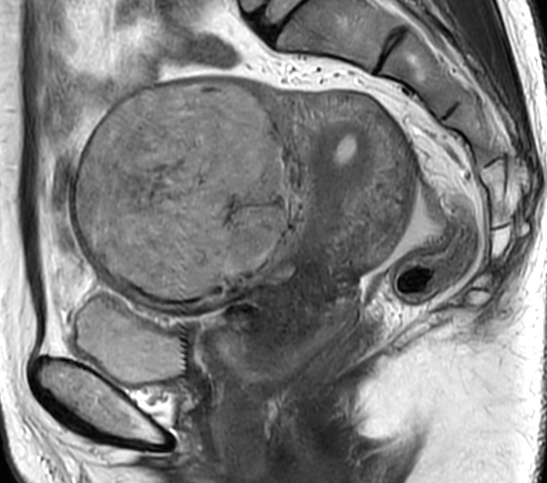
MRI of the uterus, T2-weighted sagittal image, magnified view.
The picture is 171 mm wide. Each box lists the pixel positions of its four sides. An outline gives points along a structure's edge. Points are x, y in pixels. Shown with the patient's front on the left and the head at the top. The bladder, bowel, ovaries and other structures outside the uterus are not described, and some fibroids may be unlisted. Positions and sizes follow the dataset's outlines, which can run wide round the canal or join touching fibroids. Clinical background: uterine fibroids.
The plane lies through the endometrial canal. There is a 72 x 67 mm intramural/subserosal myoma in the anterior body. It lies mostly within the myometrium and has a subserosal part. It is of intermediate signal on T2.
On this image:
- Whole uterus: box left=71, top=76, right=414, bottom=401
- Endometrial canal: box left=335, top=135, right=355, bottom=165
- Myoma: box left=75, top=83, right=290, bottom=302